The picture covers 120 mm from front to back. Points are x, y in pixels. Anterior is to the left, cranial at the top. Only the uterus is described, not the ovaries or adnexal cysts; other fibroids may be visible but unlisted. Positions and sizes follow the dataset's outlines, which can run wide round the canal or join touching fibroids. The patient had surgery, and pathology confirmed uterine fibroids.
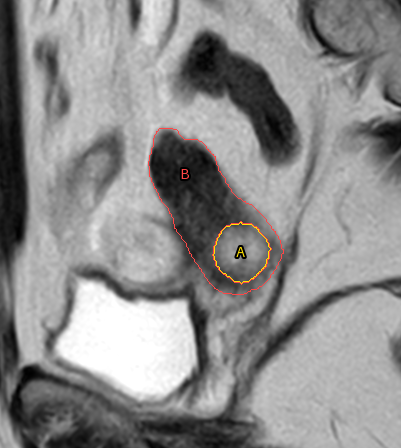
Pelvic MRI, sagittal T2 slice, with some structures outlined and lettered.
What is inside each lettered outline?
A: leiomyoma
B: myometrium
Level: through the lateral part of the uterus. There is an 18 x 17 mm leiomyoma at (241, 251). This slice cuts it off-center. It is of intermediate signal on T2.